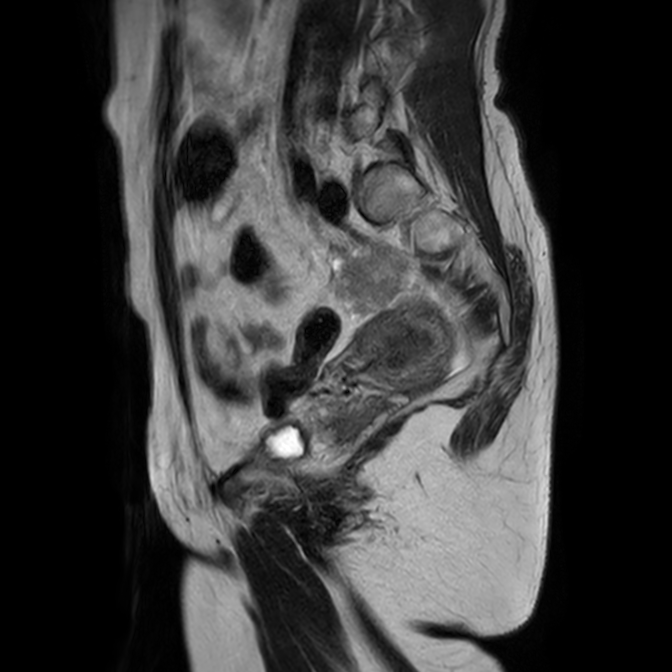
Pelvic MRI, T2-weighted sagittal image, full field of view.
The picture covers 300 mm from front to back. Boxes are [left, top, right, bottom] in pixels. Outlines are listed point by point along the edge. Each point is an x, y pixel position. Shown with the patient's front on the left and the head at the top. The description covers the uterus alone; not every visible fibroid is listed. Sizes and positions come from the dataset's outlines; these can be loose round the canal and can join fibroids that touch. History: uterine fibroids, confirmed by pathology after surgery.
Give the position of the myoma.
Box [335, 253, 414, 314].
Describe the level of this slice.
The plane lies through the lateral part of the uterus.
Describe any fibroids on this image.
A subserosal myoma measures 36 x 28 mm. More than half of it projects beyond the myometrium. This slice cuts it off-center.